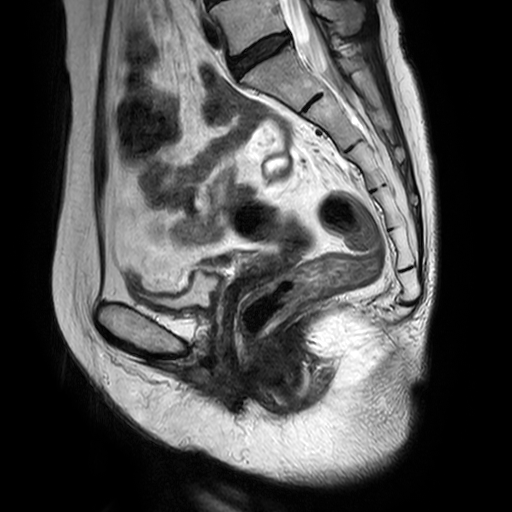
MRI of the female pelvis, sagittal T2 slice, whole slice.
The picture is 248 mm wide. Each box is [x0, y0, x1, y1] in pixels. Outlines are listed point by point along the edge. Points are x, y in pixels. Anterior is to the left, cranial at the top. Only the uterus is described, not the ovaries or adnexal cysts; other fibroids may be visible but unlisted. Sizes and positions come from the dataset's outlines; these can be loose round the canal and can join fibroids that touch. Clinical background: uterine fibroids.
This image runs through the lateral part of the uterus, away from the endometrium.
Positions:
- Uterus: box [196, 249, 280, 277]